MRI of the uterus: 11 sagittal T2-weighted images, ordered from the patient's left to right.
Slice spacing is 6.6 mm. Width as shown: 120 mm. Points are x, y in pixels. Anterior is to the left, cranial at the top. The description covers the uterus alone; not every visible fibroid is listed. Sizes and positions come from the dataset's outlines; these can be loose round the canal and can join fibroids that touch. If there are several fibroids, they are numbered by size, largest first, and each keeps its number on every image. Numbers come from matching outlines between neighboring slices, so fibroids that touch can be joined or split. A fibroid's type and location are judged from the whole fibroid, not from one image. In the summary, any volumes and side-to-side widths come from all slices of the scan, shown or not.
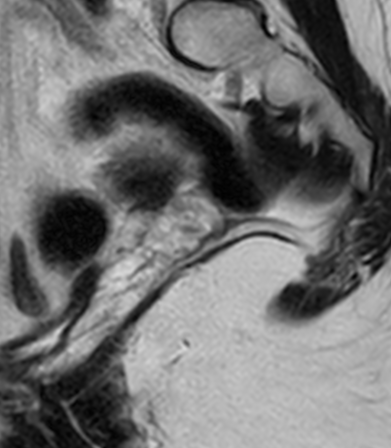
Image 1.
The plane lies through a fibroid, away from the endometrium. At least one fibroid is seen. Fibroid 1: 19 x 12 mm, low in the anterior body, near the isthmus, T2 hypointense to the myometrium. Points: fibroid 1 (144, 177).
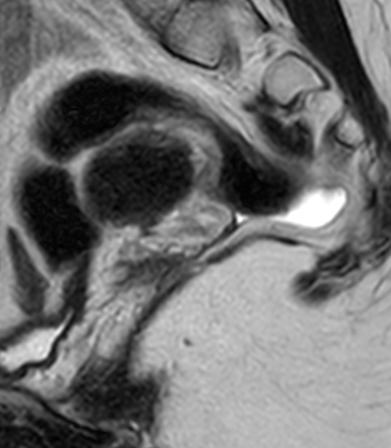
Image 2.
The plane lies through the left lateral part of the uterus. One fibroid is recorded on this image. Fibroid 1: 34 x 24 mm, intramural/subserosal, in the anterior body just above the isthmus, T2 hypointense to the myometrium. Points: myometrium (156, 138), fibroid 1 (135, 182).
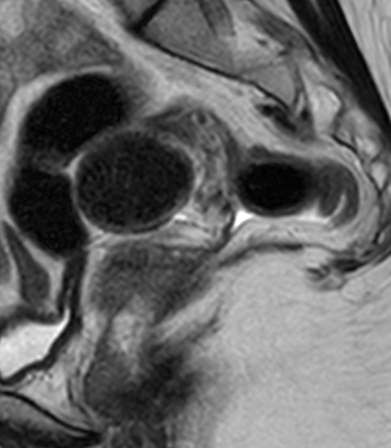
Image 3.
The slice passes through the left lateral part of the uterus. At least one fibroid is seen. Fibroid 1: 34 x 28 mm, intramural/subserosal, in the anterior body just above the isthmus, T2 hypointense to the myometrium. Points: myometrium (188, 128), fibroid 1 (125, 180).
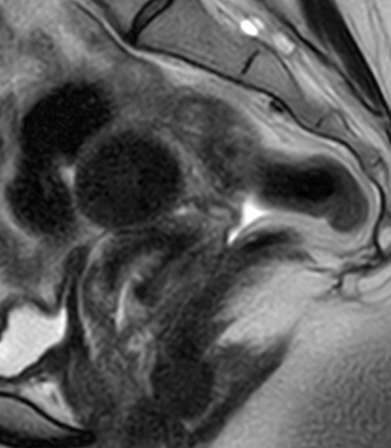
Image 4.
Level: through the endocervical canal, with the endometrium out of plane. One fibroid is recorded on this image. Fibroid 1: 34 x 30 mm, intramural/subserosal, low in the anterior body, near the isthmus, T2 hypointense to the myometrium. Points: myometrium (220, 152), endocervical canal (125, 300), fibroid 1 (131, 175).
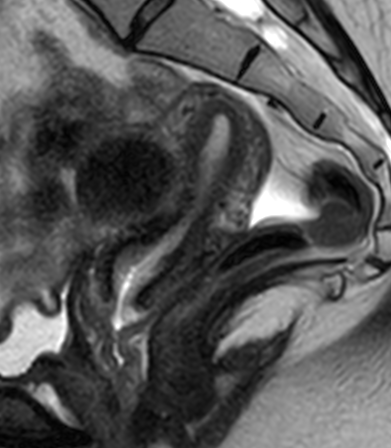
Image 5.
This image runs along the endocervical canal and up the endometrial canal. Three fibroids are recorded on this image. Fibroid 1: 32 x 26 mm, intramural/subserosal, in the anterior body just above the isthmus, T2 hypointense to the myometrium. Fibroid 6: 4 x 3 mm, intramural, at the anterior fundus. Fibroid 7: 3 x 2 mm. Points: myometrium (248, 162), endocervical canal (136, 266), fibroid 1 (122, 178), fibroid 6 (186, 110), fibroid 7 (222, 204).
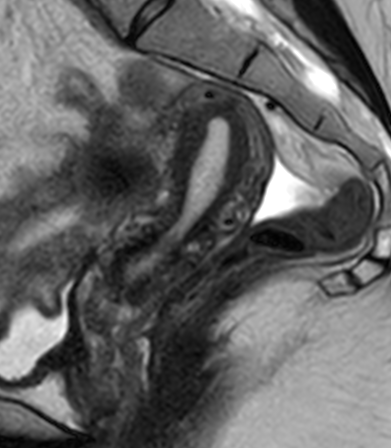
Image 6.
The slice passes along the endocervical canal and up the endometrial canal. At least three fibroids are seen. Fibroid 1: 23 x 18 mm, intramural/subserosal, low in the anterior body, near the isthmus, T2 hypointense to the myometrium. Fibroid 4: 3 x 3 mm, intramural, low in the posterior body, near the isthmus. Fibroid 5: 3 x 2 mm, intramural, in the fundus. Endometrial thickness is about 9 mm here. Points: myometrium (172, 143), endometrium (208, 174), fibroid 1 (110, 172), fibroid 4 (225, 220), fibroid 5 (208, 94).
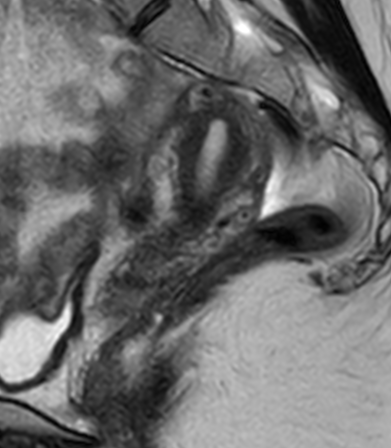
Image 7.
The slice passes through the body of the uterus and its endometrium. This slice shows at least three fibroids. Fibroid 2: 12 x 10 mm, at the right lateral isthmus, T2 hypointense to the myometrium. Fibroid 4: 4 x 3 mm, intramural, low in the posterior body, near the isthmus. Fibroid 5: 4 x 3 mm, intramural, in the fundus. Points: myometrium (165, 167), endometrial canal (214, 146), fibroid 2 (140, 208), fibroid 4 (224, 220), fibroid 5 (204, 91).
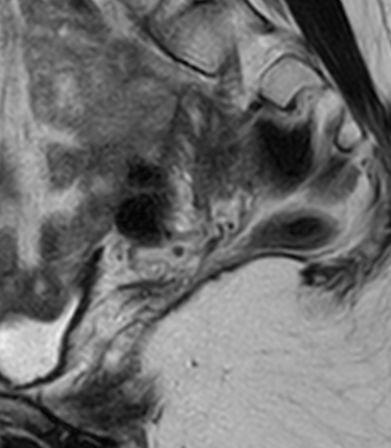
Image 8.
This image runs through the right lateral part of the uterus. Two fibroids are recorded on this image. Fibroid 2: 17 x 16 mm, in the right lateral isthmus. Fibroid 3: 12 x 7 mm, subserosal, off the anterior body. Both are hypointense to the myometrium on T2. Points: myometrium (208, 196), fibroid 2 (141, 217), fibroid 3 (144, 175).
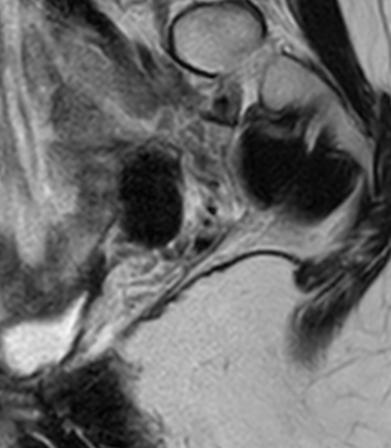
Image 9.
The slice passes through a fibroid, away from the endometrium. At least one fibroid is seen. Fibroid 2: 30 x 21 mm, at the right lateral isthmus, T2 hypointense to the myometrium. Points: fibroid 2 (151, 193).
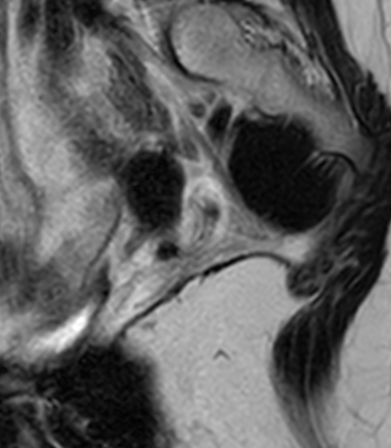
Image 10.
This image runs through fibroid tissue at the edge of the uterus. At least one fibroid is seen. Fibroid 2: 25 x 21 mm, in the right lateral isthmus, T2 hypointense to the myometrium. Points: fibroid 2 (152, 182).
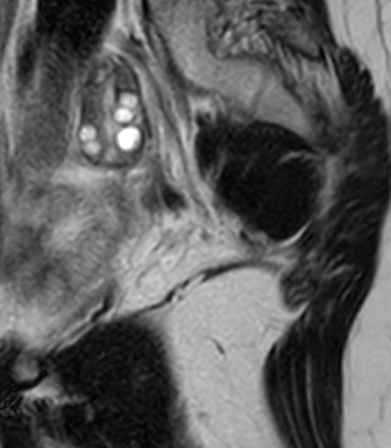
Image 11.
The slice passes through fibroid tissue at the edge of the uterus. At least one fibroid is seen. Fibroid 2: 10 x 6 mm, in the right lateral isthmus. Points: fibroid 2 (175, 199).
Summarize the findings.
- With any fibroids the uterus measures about 79 x 58 x 73 mm (two sagittal diameters x width) and 100 mL.
- Seven fibroids are numbered.
- Fibroid 1, the largest (image 4): 34 x 30 x 40 mm, intramural/subserosal, in the anterior body just above the isthmus, T2 hypointense to the myometrium.
- Fibroid 2 (image 9): 30 x 21 x 33 mm, in the right lateral isthmus, T2 hypointense to the myometrium.
- Fibroid 3 (image 8): 12 x 7 mm, subserosal, off the anterior body, T2 hypointense to the myometrium.
- The fibroids together take up about 29 mL.
- The diagnosis of leiomyoma was confirmed by pathology.